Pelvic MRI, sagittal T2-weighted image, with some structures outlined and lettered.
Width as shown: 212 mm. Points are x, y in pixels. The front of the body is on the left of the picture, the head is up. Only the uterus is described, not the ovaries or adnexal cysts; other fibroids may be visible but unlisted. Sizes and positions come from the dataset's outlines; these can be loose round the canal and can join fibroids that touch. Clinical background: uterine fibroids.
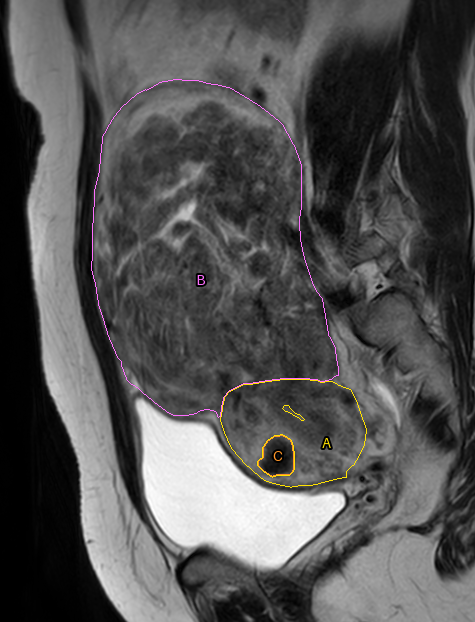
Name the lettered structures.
A: myometrium
B: leiomyoma 1
C: leiomyoma 2
This image runs through the myometrium, at the margin of the endometrial canal. Two leiomyomas are recorded on this image. Leiomyoma 1 at (201, 280): 15.5 x 12.4 cm, subserosal, off the fundus, heterogeneous T2 signal. Leiomyoma 2 at (278, 456): 1.9 x 1.6 cm, intramural, in the anterior uterine body, T2 hypointense to the myometrium.